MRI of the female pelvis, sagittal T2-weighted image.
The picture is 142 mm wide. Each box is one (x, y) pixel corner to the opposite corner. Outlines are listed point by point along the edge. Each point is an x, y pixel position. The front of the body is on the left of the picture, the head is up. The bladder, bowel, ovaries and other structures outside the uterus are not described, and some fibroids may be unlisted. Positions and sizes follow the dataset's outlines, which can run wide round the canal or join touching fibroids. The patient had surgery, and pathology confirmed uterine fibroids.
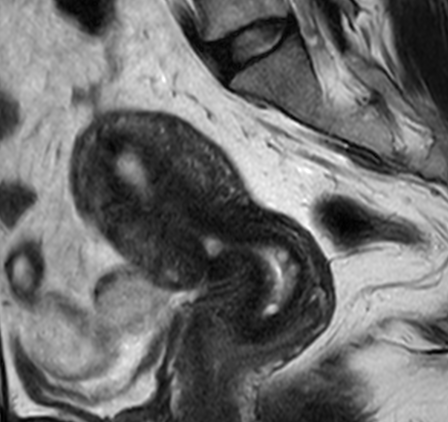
The plane lies through the body of the uterus and its endometrium. There are nabothian cysts, up to 5 mm.
Structures:
- Uterus with any fibroids: box (72, 112) to (333, 348)
- Endometrial and endocervical canal: box (201, 236) to (297, 319)
- Endometrial canal: box (116, 150) to (151, 203)
- Nabothian cyst 1: box (289, 263) to (299, 276)
- Nabothian cyst 2: box (263, 305) to (276, 313)
- Nabothian cyst 3: box (279, 251) to (288, 261)